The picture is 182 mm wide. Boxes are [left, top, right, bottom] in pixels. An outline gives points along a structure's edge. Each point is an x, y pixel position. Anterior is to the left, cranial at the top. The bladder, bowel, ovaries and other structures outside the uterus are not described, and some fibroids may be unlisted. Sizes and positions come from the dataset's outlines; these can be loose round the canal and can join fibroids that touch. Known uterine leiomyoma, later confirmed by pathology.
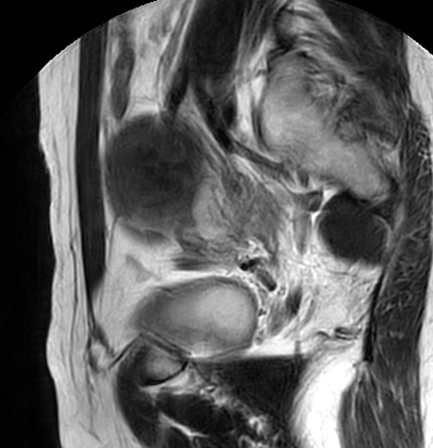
MRI of the pelvis, T2-weighted sagittal section, magnified view.
Level: through the lateral part of the uterus, away from the endometrium. A 3.3 x 2.6 cm myoma is seen. It is larger on neighboring slices. It is hypointense to the myometrium on T2.
[{"name": "uterus", "at": "box [105, 112, 216, 243]"}, {"name": "myoma", "at": "box [115, 140, 189, 203]"}]